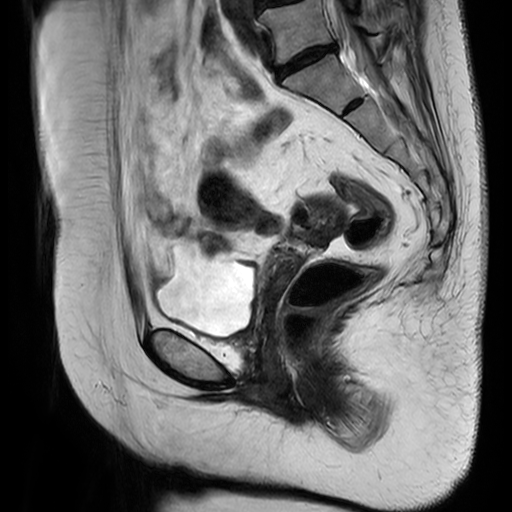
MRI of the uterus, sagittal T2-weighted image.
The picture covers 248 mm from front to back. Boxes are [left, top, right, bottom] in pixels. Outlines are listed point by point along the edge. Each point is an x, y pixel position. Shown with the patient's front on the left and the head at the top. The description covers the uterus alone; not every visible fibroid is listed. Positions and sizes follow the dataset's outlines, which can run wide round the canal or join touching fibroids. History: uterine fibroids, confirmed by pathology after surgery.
Findings: This image runs through the lateral part of the uterus. A 9 x 8 mm intramural fibroid is seen. It is hypointense to the myometrium on T2.
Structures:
- Whole uterus (part 1): outline 320,191 342,197 349,209 349,225 324,248 314,249 291,236 289,218 299,197
- Whole uterus (part 2): outline 280,246 295,248 305,256 305,261 292,277 282,297 274,301 265,295 261,275 271,249
- Fibroid: box [291, 209, 307, 226]
Impression: Intramural uterine fibroid, 9 x 8 mm in this plane.